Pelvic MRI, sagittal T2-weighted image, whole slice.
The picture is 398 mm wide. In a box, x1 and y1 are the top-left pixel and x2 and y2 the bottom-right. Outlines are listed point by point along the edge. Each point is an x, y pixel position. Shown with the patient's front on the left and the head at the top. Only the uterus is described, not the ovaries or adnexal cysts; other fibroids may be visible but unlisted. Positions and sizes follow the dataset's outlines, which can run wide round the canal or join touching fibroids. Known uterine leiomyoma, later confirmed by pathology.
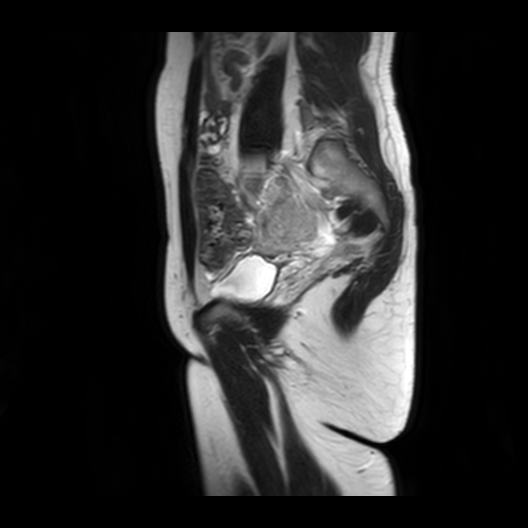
Level: through the lateral part of the uterus.
On this image:
- Uterus with any fibroids: box x1=258 y1=207 x2=315 y2=250